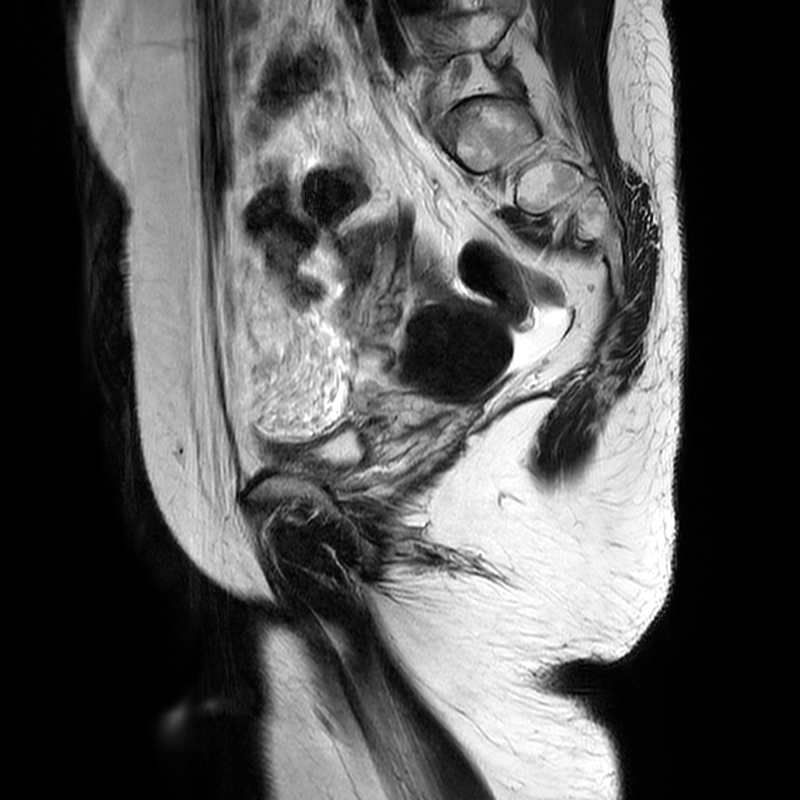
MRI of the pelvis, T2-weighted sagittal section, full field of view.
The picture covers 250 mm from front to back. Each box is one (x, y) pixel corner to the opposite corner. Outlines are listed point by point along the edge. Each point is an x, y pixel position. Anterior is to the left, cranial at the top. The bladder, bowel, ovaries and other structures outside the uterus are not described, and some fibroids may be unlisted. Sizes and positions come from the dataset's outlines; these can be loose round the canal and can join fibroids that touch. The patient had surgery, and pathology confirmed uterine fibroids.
The slice passes through a fibroid, away from the endometrium. There is a 37 x 33 mm fibroid. It is T2 hypointense to the myometrium.
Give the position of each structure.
The fibroid lies at outline 440,302 487,311 507,323 512,355 477,397 426,394 403,379 399,370 405,325 422,308.